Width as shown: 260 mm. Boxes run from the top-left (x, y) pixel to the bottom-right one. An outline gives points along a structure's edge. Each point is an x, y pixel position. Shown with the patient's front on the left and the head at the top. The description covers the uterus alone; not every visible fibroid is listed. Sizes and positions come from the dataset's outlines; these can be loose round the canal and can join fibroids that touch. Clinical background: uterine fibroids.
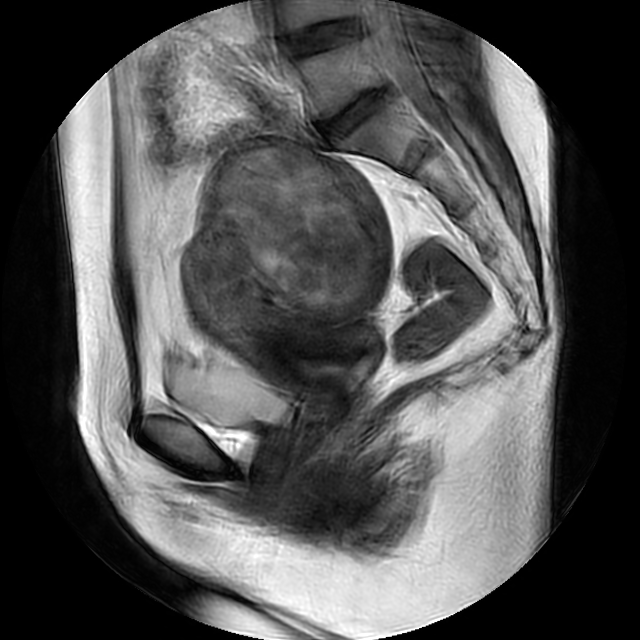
MRI of the female pelvis, sagittal T2-weighted image, full field of view.
Level: through the endocervical canal, with the endometrium out of plane. A 76 x 48 mm intramural leiomyoma is seen. It is of intermediate signal on T2.